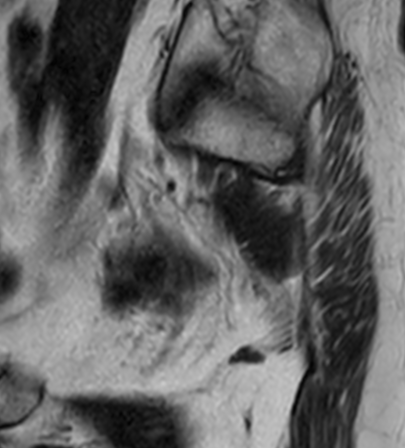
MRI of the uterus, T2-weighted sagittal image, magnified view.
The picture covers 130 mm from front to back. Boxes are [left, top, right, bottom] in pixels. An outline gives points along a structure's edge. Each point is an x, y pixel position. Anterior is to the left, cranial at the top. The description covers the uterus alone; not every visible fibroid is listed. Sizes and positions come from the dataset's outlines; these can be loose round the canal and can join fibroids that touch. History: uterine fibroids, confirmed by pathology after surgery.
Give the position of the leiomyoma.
Box [100, 243, 213, 316].
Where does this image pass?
Level: through fibroid tissue at the edge of the uterus.
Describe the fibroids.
There is a 3.7 x 2.8 cm leiomyoma. It is larger on neighboring slices.